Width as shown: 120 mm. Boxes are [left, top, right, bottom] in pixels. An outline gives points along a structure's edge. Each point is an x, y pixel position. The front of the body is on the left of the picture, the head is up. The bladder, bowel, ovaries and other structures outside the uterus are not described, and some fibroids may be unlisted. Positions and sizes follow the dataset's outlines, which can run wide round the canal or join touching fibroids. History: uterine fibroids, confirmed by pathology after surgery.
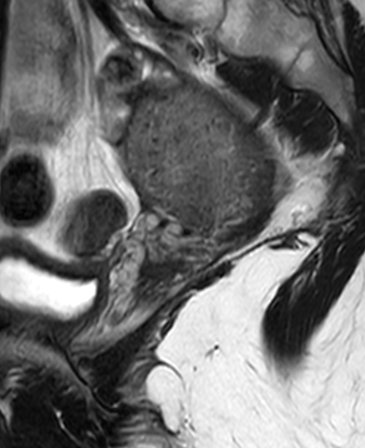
MRI of the pelvis, sagittal T2-weighted image.
Level: through the lateral part of the uterus, away from the endometrium.
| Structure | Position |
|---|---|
| uterus | outline 170,86 226,100 268,143 273,205 243,233 215,234 142,199 128,156 128,123 143,96 |